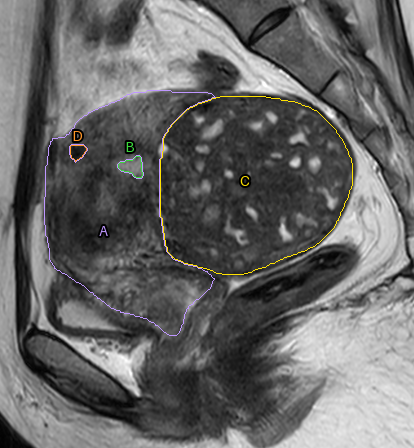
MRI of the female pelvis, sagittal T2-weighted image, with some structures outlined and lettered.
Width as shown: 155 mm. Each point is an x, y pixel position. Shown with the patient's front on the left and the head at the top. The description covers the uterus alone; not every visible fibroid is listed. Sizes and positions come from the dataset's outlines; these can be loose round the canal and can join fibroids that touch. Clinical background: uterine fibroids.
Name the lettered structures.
A: myometrium
B: endometrial canal
C: fibroid 1
D: fibroid 2
Level: through the endometrial canal. Two fibroids are recorded on this image. Fibroid 1 at (246, 181): 78 x 70 mm, subserosal, off the posterior body and fundus, heterogeneous T2 signal. Fibroid 2 at (76, 151): 7 x 6 mm, intramural, in the anterior uterine body. Fibroid 1 is mostly exophytic.